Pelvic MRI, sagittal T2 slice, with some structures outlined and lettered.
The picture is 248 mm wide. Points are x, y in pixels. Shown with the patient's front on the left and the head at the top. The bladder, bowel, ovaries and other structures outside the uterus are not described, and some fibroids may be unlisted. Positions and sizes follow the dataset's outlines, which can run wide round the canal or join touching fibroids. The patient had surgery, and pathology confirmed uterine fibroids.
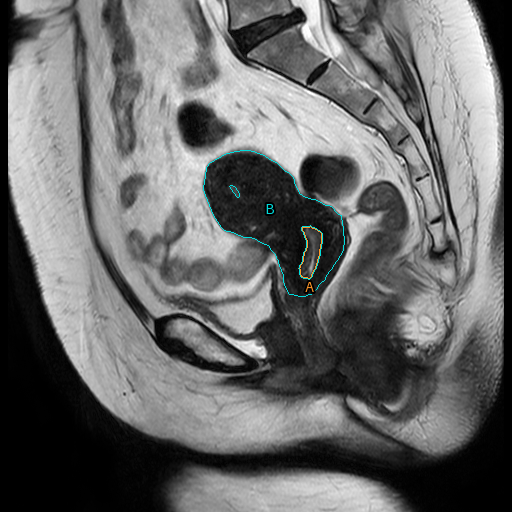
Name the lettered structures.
A: endocervical canal
B: myometrium and cervical stroma
This image runs through the endocervical canal and the edge of the endometrial canal.